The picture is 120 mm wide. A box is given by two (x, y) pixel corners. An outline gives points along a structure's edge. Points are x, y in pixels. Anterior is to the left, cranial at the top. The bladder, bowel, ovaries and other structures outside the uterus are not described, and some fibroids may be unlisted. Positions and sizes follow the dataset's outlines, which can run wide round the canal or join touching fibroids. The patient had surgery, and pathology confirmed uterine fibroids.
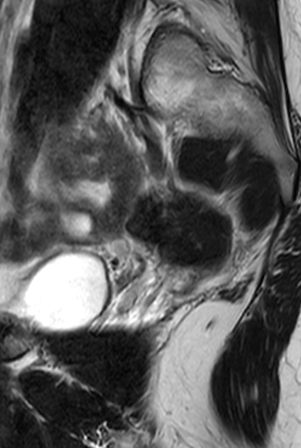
Pelvic MRI, T2-weighted sagittal section, cropped.
The slice passes through a fibroid, away from the endometrium. There is a 43 x 30 mm fibroid. It is T2 hypointense to the myometrium.
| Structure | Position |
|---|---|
| fibroid | outline (157, 189) (189, 192) (222, 208) (229, 223) (228, 254) (222, 263) (190, 267) (163, 262) (153, 243) (125, 229) (135, 204) (146, 192) |